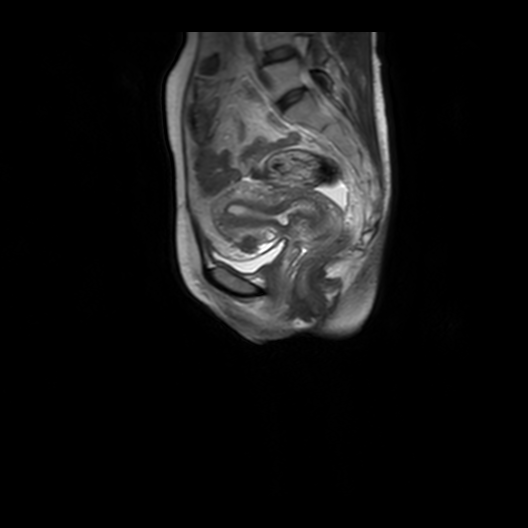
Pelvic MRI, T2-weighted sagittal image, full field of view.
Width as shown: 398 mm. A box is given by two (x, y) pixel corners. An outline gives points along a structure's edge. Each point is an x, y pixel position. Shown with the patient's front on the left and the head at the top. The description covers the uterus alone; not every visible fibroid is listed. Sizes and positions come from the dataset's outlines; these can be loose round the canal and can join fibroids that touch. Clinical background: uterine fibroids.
The slice passes through the endometrial canal. There is a 1.7 x 1.5 cm leiomyoma in the anterior body. It is hypointense to the myometrium on T2. The endometrium is about 7 mm thick on this image.
The uterus with any fibroids occupies box (212, 182)-(339, 253).
The endometrial and endocervical canal occupies outline (301, 199) (312, 202) (318, 213) (318, 217) (304, 213) (300, 210) (294, 210) (287, 213) (287, 223) (283, 224) (274, 218) (260, 219) (250, 214) (237, 215) (232, 211) (228, 211) (228, 208) (232, 205) (239, 205) (265, 215) (273, 216) (284, 212) (297, 200).
The leiomyoma occupies box (238, 235)-(258, 253).